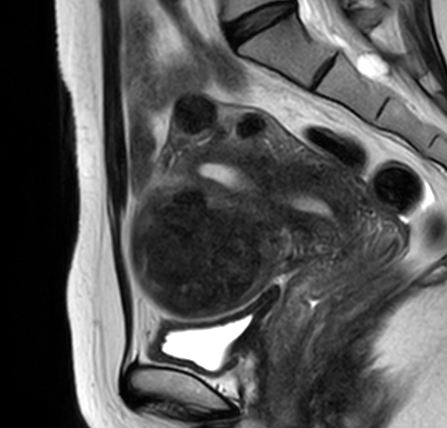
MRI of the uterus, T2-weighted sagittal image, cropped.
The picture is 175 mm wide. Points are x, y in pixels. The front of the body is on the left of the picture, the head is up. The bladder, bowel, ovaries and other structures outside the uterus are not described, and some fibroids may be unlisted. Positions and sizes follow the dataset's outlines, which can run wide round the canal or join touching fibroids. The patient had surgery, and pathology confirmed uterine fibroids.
Findings: This image runs through the endometrial canal. This slice shows at least three leiomyomas. Leiomyoma 1 at (195, 252): 5.4 x 4.7 cm, intramural/subserosal, in the anterior body. Leiomyoma 2 at (193, 113): 1.9 x 1.6 cm, intramural/subserosal, in the posterior fundus. Leiomyoma 3 at (247, 124): 1.2 x 1.0 cm, intramural, in the posterior uterine body. All are hypointense to the myometrium on T2. Leiomyoma 1 lies mostly within the myometrium and has a subserosal part.
Impression: Multiple uterine leiomyomas, the largest 5.4 x 4.7 cm in this plane.